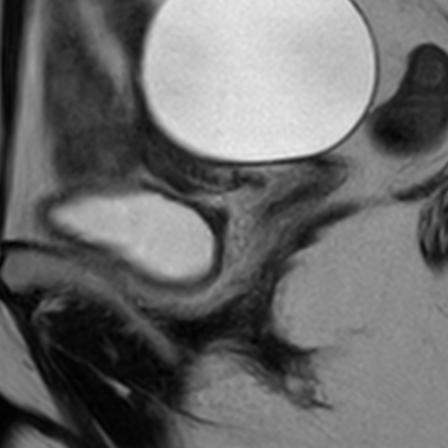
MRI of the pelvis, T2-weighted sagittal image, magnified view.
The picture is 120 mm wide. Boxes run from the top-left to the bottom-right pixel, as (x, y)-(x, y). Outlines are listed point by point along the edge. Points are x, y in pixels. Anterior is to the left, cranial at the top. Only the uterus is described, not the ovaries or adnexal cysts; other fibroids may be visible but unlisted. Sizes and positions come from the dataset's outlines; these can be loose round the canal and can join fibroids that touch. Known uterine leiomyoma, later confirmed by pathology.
Level: through the lateral part of the uterus.
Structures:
- Whole uterus: outline (149, 141) (162, 143) (221, 174) (224, 178) (223, 187) (219, 191) (174, 189) (145, 167) (143, 149)